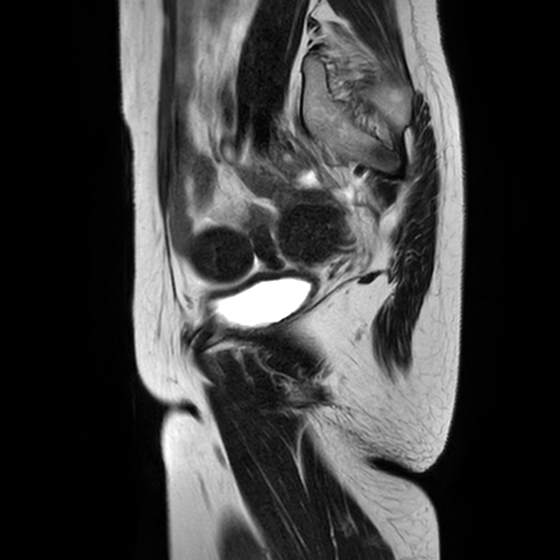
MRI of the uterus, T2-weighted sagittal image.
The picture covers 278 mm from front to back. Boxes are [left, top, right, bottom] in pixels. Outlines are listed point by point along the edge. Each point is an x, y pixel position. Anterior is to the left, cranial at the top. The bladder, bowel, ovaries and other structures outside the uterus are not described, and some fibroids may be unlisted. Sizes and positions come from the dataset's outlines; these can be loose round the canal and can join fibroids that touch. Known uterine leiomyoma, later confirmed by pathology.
The slice passes through fibroid tissue at the edge of the uterus. At least two fibroids are seen. Fibroid 1: 46 x 35 mm. Fibroid 2: 34 x 31 mm. Both are T2 hypointense to the myometrium.
[{"name": "fibroid 1", "at": "box [194, 225, 285, 282]"}, {"name": "fibroid 2", "at": "box [279, 205, 341, 261]"}]